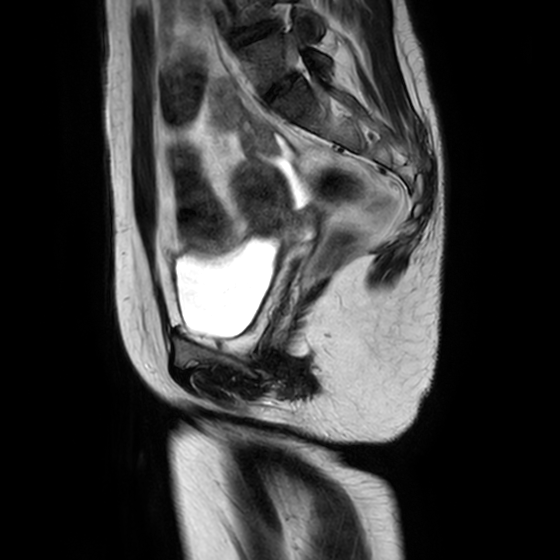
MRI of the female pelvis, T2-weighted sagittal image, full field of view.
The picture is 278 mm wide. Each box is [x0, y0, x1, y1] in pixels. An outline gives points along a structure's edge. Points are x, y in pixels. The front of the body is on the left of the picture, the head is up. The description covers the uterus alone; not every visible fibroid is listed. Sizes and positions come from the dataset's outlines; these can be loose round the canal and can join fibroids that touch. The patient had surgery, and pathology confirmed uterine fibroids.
This image runs through the lateral part of the uterus, away from the endometrium.
Uterus: box [231, 159, 294, 229].